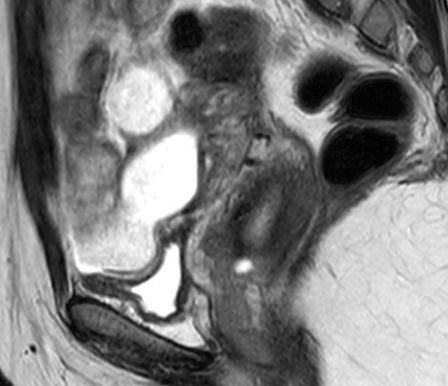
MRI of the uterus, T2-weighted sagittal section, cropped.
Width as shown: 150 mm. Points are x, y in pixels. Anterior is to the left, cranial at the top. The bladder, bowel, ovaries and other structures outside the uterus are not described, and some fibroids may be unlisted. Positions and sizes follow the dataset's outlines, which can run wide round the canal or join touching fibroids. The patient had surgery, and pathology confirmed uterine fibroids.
The slice passes through the cervix, with little or none of the uterine body in plane. There is a nabothian cyst of 7 mm.
The cervical stroma lies at (290, 170).
Endocervical canal: (258, 228).
Nabothian cyst: (241, 265).